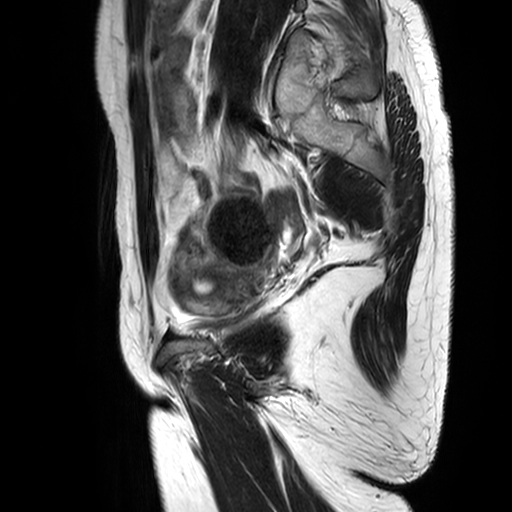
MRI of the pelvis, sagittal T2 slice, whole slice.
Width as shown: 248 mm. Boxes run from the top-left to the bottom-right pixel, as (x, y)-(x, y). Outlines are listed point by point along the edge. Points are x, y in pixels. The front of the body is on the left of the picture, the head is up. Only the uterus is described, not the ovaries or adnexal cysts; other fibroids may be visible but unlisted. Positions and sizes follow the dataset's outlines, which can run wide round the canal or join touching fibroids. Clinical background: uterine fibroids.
Findings: Level: through the body of the uterus and its endometrium. An intramural/subserosal leiomyoma in the posterior body just above the isthmus measures 34 x 30 mm. It bulges the serosal contour. It is T2 hypointense to the myometrium.
Structures:
- Whole uterus: box (168, 195)-(278, 316)
- Endometrial canal: box (193, 278)-(214, 293)
- Leiomyoma: box (207, 199)-(271, 265)
Impression: Intramural/subserosal uterine leiomyoma, 34 x 30 mm in this plane.